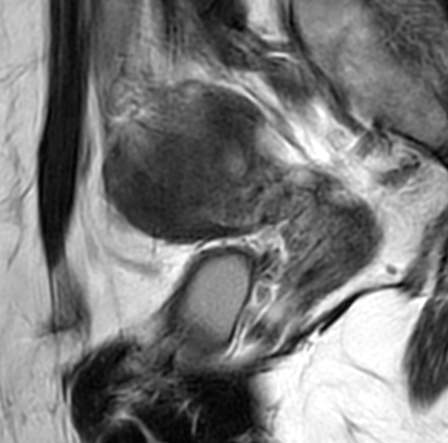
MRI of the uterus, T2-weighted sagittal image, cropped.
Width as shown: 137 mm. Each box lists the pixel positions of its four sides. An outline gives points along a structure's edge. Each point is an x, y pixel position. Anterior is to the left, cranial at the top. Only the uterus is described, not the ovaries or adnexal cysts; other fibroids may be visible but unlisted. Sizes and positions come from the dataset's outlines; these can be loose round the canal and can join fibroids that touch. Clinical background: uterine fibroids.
Level: through the lateral part of the uterus, away from the endometrium.
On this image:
- Uterus with any fibroids: outline (193, 81) (250, 98) (284, 162) (340, 181) (362, 198) (378, 226) (365, 267) (292, 277) (283, 269) (275, 228) (169, 242) (149, 236) (114, 204) (102, 182) (106, 133) (139, 100)